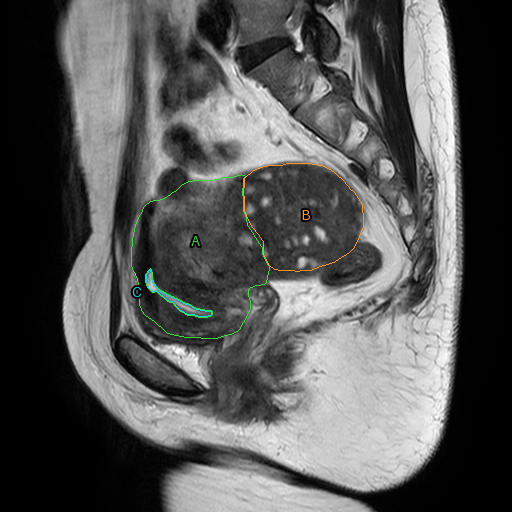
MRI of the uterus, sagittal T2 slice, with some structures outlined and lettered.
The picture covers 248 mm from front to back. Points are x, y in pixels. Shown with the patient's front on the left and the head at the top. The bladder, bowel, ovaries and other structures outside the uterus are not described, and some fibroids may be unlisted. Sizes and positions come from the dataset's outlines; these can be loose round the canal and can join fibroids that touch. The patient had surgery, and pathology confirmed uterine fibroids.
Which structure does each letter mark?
A: myometrium
B: fibroid
C: endometrial and endocervical canal
Level: through the body of the uterus and its endometrium. There is a 6.3 x 5.6 cm subserosal fibroid. It is about isointense to the myometrium on T2.